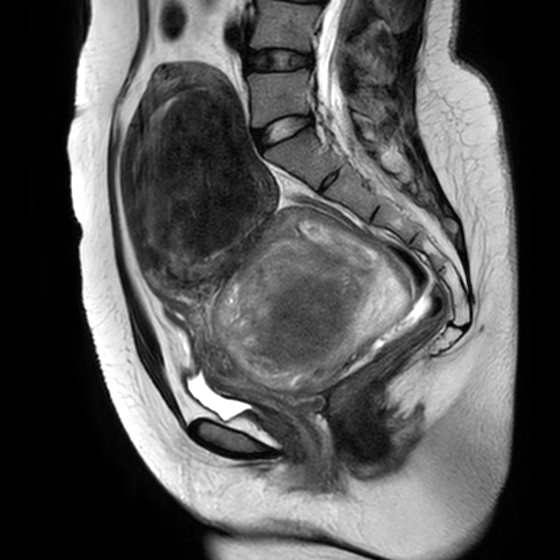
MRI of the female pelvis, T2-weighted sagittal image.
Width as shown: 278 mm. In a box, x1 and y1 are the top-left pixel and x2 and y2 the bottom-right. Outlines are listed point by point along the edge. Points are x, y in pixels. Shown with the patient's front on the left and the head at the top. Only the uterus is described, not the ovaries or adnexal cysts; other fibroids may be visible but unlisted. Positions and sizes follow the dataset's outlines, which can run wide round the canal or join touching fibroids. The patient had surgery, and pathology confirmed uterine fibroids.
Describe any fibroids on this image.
A myoma in the posterior uterine body measures 84 x 66 mm. On T2 it is hypointense relative to the myometrium.
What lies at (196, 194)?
Myoma.
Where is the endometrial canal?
Outline 180,93 174,98 167,110 155,120 144,141 139,158 135,165 135,175 137,178 136,192 133,185 133,172 147,121 159,104.
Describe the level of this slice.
The plane lies through the body of the uterus and its endometrium.